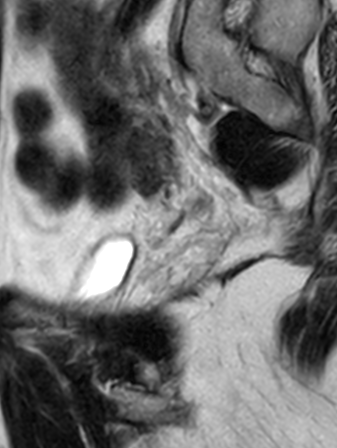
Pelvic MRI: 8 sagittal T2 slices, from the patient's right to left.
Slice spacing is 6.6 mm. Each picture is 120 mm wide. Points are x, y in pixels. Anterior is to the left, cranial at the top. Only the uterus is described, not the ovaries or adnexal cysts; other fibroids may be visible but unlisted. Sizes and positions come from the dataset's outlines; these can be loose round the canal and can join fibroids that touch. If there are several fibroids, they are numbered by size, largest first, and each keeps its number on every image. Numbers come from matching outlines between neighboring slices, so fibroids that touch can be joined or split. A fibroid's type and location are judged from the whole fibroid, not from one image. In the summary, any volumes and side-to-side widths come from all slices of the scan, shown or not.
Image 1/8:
The slice passes through the right lateral part of the uterus, away from the endometrium. Points: myometrium (148, 145).
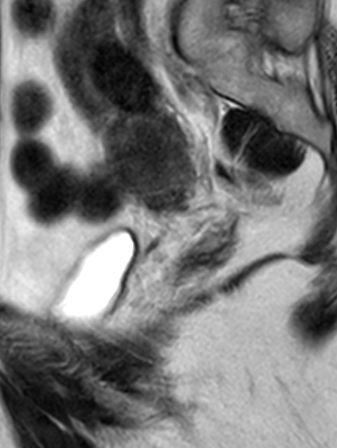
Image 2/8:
The slice passes through the right lateral part of the uterus. Points: myometrium (144, 147).
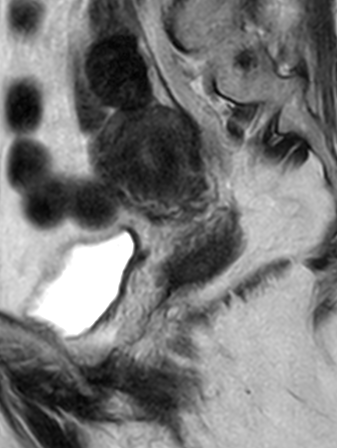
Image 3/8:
The slice passes through the edge of the endometrial canal. Points: myometrium (176, 190), endometrium (147, 155).
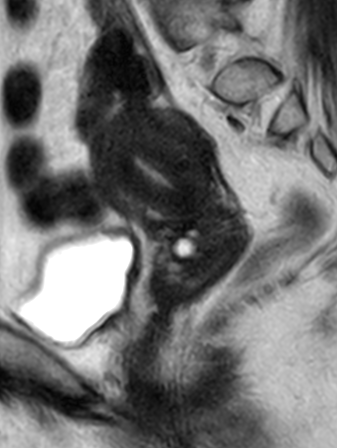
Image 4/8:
This image runs through the body of the uterus and its endometrium. At least four myomas are seen. Myoma 3: 12 x 8 mm, intramural/subserosal, low in the posterior body, near the isthmus, T2 hypointense to the myometrium. Myoma 4: 8 x 7 mm. Myoma 6: 6 x 5 mm, intramural, in the posterior body just above the isthmus. Myoma 7: 6 x 5 mm, intramural, in the posterior body just below the fundus. An 8 mm nabothian cyst is seen. Points: myometrium (201, 201), endometrium (152, 173), endocervical canal (191, 232), myoma 3 (200, 145), myoma 4 (99, 143), myoma 6 (180, 165), myoma 7 (157, 120), nabothian cyst (183, 247).
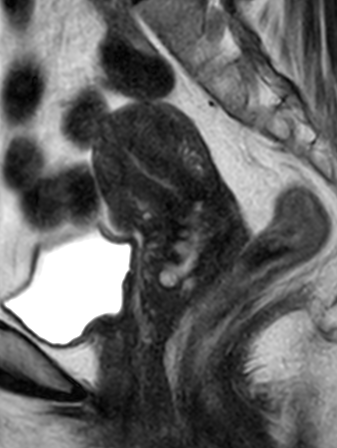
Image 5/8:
This image runs through the endometrial and endocervical canals. This slice shows at least two myomas. Myoma 1: 12 x 11 mm, intramural/subserosal, in the anterior body, T2 isointense to the myometrium. Myoma 2: 13 x 8 mm, intramural, in the posterior uterine body. There is a nabothian cyst of 6 mm. Points: myometrium (189, 166), endocervical canal (198, 232), endometrium (164, 180), myoma 1 (124, 214), myoma 2 (169, 127), nabothian cyst (168, 278).
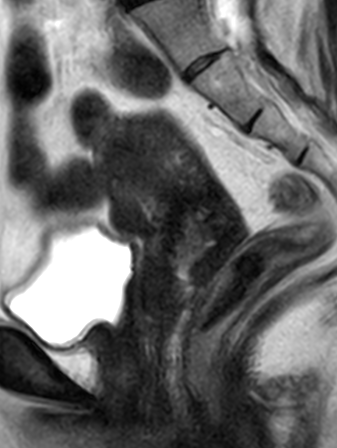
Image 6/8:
The slice passes through the endocervical canal and the edge of the endometrial canal. This slice shows at least three myomas. Myoma 1: 14 x 12 mm, intramural/subserosal, in the anterior body, T2 isointense to the myometrium. Myoma 2: 12 x 8 mm, intramural, in the posterior uterine body. Myoma 5: 7 x 6 mm, intramural, low in the posterior body, near the isthmus. Points: myometrium (147, 168), endocervical canal (196, 240), endometrium (120, 143), myoma 1 (126, 217), myoma 2 (162, 122), myoma 5 (187, 161).
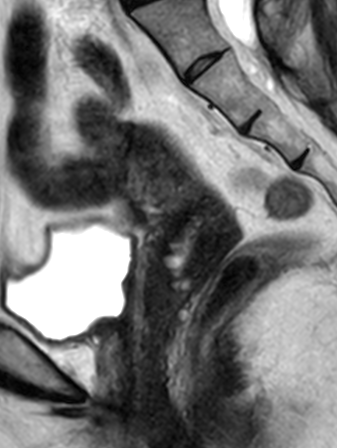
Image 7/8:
The slice passes through the endocervical canal, with the endometrium out of plane. At least one myoma is seen. Myoma 1: 9 x 7 mm, intramural/subserosal, in the anterior body. This slice cuts myoma 1 off-center. A 6 mm nabothian cyst is seen. Points: myometrium (143, 162), endocervical canal (180, 246), myoma 1 (134, 212), nabothian cyst (175, 261).
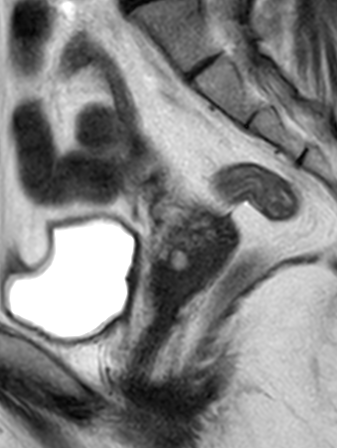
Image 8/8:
The plane lies through the left lateral part of the uterus, away from the endometrium. There is a nabothian cyst of 7 mm. Points: myometrium (201, 235), nabothian cyst (179, 257).
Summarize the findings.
Anteverted uterus. Uterine size with any fibroids: about 74 x 48 x 53 mm, 80 mL. There are at least seven myomas. Myoma 1, the largest (image 6): 14 x 12 mm, intramural/subserosal, in the anterior uterine body, T2 isointense to the myometrium. Myoma 2 (image 5): 13 x 8 mm, intramural, in the posterior uterine body. Myoma 3 (image 4): 12 x 8 mm, intramural/subserosal, in the posterior body just above the isthmus, T2 hypointense to the myometrium. Nabothian cysts are present, up to 8 mm. Pathology after surgery confirmed uterine fibroids.